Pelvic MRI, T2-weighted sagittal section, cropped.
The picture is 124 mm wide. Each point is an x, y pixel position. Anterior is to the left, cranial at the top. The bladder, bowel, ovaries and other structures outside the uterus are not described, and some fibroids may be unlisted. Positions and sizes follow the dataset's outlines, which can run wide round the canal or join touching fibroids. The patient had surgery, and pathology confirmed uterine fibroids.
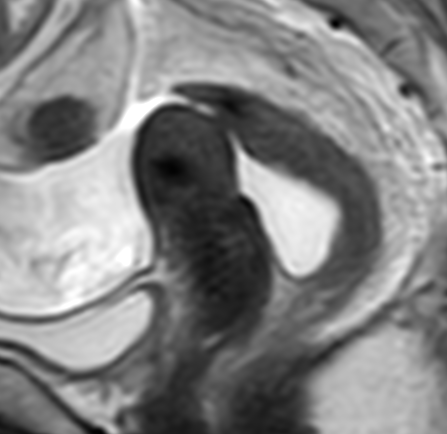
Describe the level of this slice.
This image runs through the myometrium, with the endometrium out of plane.
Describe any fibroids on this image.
A myoma at (172, 166) measures 12 x 7 mm. It is hypointense to the myometrium on T2.
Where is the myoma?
(172, 166).